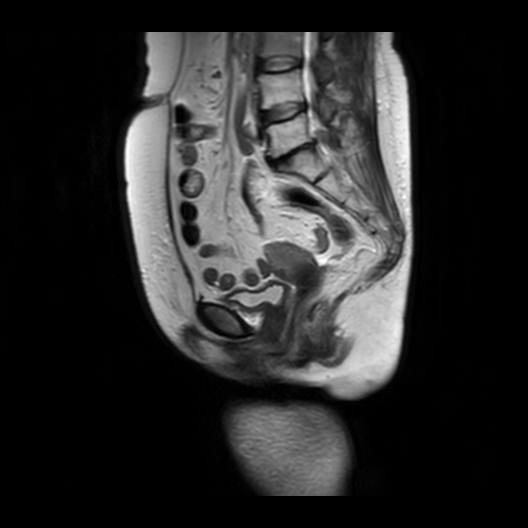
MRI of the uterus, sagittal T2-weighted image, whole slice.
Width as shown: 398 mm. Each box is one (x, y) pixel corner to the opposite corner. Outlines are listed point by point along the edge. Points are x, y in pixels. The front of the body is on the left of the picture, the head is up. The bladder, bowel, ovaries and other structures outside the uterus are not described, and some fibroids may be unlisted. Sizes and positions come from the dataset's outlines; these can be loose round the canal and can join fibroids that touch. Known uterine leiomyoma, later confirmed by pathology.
The plane lies through the lateral part of the uterus. A 10 x 9 mm leiomyoma is seen. On T2 it is hypointense relative to the myometrium.
[{"name": "uterus", "at": "box (262, 240) to (323, 286)"}, {"name": "leiomyoma", "at": "box (274, 268) to (285, 279)"}]